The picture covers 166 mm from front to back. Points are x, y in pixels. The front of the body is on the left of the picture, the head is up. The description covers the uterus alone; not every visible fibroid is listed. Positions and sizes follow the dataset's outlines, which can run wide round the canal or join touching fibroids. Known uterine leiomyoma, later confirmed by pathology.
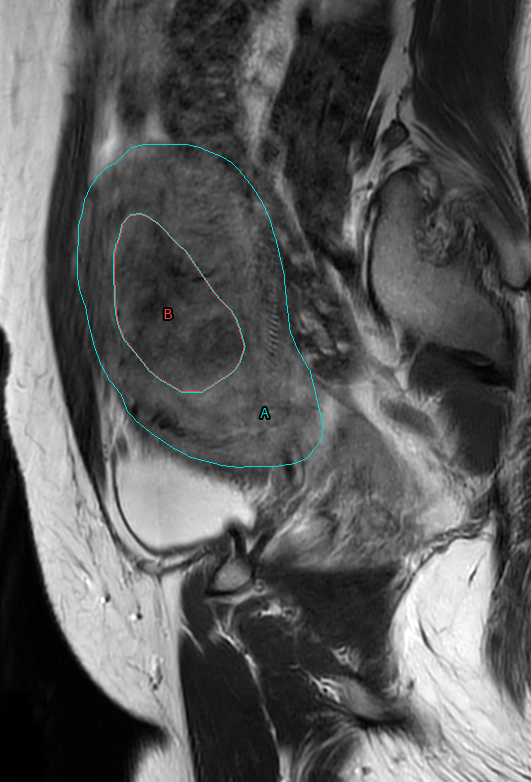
MRI of the pelvis, T2-weighted sagittal section, with lettered outlines.
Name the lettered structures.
A: myometrium
B: myoma
The slice passes through the lateral part of the uterus. A 60 x 35 mm myoma is seen.